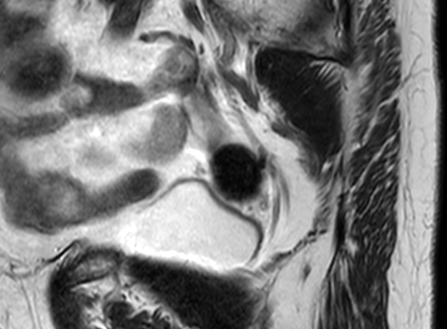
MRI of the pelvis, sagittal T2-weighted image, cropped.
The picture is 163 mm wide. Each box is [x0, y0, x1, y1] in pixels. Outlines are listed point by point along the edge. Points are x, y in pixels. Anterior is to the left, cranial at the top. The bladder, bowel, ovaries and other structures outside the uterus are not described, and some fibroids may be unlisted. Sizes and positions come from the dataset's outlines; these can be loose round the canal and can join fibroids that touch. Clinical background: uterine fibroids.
Level: through a fibroid, away from the endometrium. There is a 22 x 18 mm fibroid. It is T2 hypointense to the myometrium.
The fibroid occupies outline 230,144 240,144 249,149 260,172 258,190 252,197 240,201 224,196 213,178 213,156 220,148.